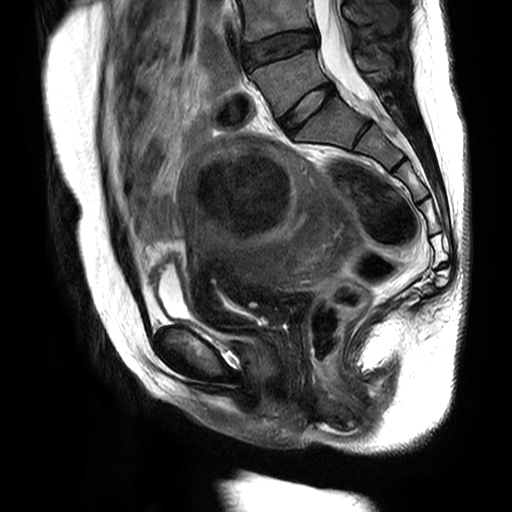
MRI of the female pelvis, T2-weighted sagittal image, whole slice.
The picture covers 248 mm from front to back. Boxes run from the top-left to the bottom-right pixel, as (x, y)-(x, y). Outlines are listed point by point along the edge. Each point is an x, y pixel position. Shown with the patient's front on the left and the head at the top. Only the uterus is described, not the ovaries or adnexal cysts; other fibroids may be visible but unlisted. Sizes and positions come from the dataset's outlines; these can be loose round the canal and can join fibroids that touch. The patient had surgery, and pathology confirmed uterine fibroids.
The slice passes through the endocervical canal and the edge of the endometrial canal. An intramural fibroid in the anterior uterine body measures 50 x 48 mm. There are nabothian cysts, up to 5 mm.
The whole uterus lies at box (176, 134)-(361, 326).
The endocervical canal is seen at outline (217, 292) (221, 293) (224, 297) (224, 300) (236, 310) (243, 311) (246, 313) (251, 314) (259, 322) (258, 324) (251, 316) (249, 316) (242, 312) (236, 311) (232, 308) (227, 307) (222, 300) (222, 297) (220, 294).
The endometrial canal lies at outline (304, 214) (306, 215) (302, 223) (295, 231) (283, 239) (295, 227) (299, 219).
The fibroid lies at box (196, 148)-(294, 244).
Nabothian cyst 1 occupies box (259, 317)-(268, 325).
Nabothian cyst 2 is seen at box (249, 303)-(257, 308).
Nabothian cyst 3: box (211, 279)-(216, 286).